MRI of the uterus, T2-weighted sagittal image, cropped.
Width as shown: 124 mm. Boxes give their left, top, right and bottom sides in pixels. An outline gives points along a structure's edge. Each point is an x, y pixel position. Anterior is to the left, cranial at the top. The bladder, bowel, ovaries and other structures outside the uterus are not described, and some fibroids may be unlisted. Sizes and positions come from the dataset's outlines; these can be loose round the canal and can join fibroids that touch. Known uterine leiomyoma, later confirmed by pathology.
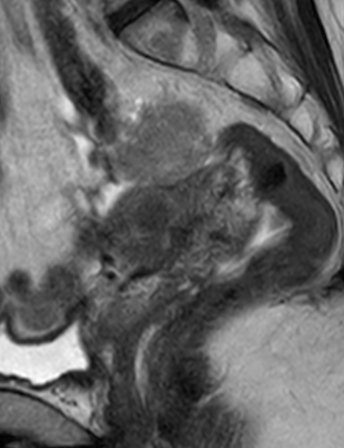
The plane lies through the lateral part of the uterus. At least two myomas are seen. Myoma 1: 38 x 32 mm, subserosal. Myoma 2: 36 x 32 mm, intramural/subserosal.
[{"name": "uterus with any fibroids", "at": "box left=83, top=99, right=256, bottom=361"}, {"name": "myoma 1", "at": "box left=119, top=99, right=212, bottom=185"}, {"name": "myoma 2", "at": "box left=100, top=188, right=192, bottom=269"}]